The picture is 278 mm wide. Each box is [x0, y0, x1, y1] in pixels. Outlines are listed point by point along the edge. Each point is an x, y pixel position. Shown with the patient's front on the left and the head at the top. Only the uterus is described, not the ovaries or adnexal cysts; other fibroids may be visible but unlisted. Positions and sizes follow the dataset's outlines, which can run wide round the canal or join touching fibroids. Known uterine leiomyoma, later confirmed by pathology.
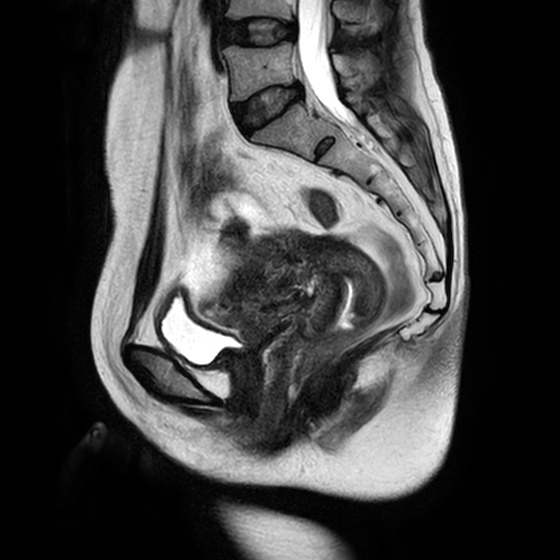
MRI of the uterus, sagittal T2 slice.
Level: through the endocervical canal, with the endometrium out of plane.
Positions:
- Uterus with any fibroids: outline 278,229 359,249 383,280 381,306 362,324 318,328 312,318 325,298 323,289 292,316 269,327 222,323 214,310 219,284 244,251
- Endocervical canal: outline 346,275 350,278 354,290 353,316 349,322 333,326 332,322 336,315 337,305 342,299 341,285 343,277